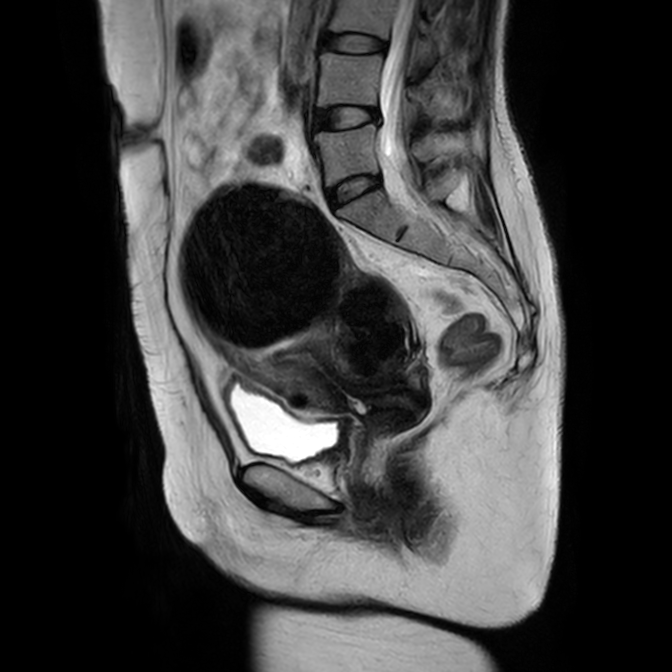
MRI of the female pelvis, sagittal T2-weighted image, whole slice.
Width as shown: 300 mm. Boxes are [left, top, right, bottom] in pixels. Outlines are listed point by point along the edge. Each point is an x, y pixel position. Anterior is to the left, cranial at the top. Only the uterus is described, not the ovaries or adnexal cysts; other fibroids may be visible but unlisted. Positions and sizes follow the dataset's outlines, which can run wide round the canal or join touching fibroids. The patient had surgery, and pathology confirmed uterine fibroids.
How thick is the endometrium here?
Endometrial thickness is about 4 mm here.
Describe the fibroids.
This slice shows at least two fibroids. Fibroid 1 at (261, 267): 117 x 73 mm, T2 hypointense to the myometrium. Fibroid 2 at (299, 401): 10 x 7 mm, in the anterior body just above the isthmus.
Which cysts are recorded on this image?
A 6 mm nabothian cyst is seen.
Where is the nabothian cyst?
Box [354, 401, 366, 413].